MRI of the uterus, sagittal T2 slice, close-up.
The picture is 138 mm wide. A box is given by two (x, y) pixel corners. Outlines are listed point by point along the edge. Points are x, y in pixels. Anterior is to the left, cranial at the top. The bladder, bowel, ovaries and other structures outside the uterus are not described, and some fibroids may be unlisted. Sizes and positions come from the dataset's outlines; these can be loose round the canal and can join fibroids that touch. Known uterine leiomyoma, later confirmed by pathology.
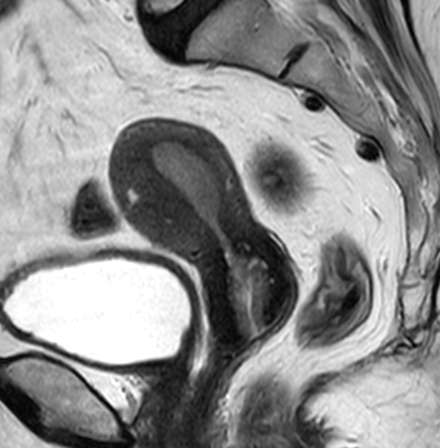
Level: through the endometrial and endocervical canals. The uterus lies anteverted. A fibroid low in the anterior body, near the isthmus measures 27 x 15 mm. It is about isointense to the myometrium on T2.
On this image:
- Whole uterus: outline (141, 121) (184, 124) (224, 147) (254, 223) (283, 255) (286, 302) (243, 346) (210, 334) (201, 274) (142, 237) (116, 203) (110, 147)
- Endometrial and endocervical canal: outline (156, 144) (178, 144) (206, 163) (217, 187) (218, 224) (231, 249) (240, 257) (257, 258) (263, 263) (266, 285) (260, 329) (241, 331) (231, 295) (229, 261) (215, 234) (187, 195) (153, 163) (152, 150)
- Fibroid: outline (138, 200) (175, 201) (190, 207) (203, 227) (203, 252) (186, 254) (136, 229) (129, 221) (127, 212)